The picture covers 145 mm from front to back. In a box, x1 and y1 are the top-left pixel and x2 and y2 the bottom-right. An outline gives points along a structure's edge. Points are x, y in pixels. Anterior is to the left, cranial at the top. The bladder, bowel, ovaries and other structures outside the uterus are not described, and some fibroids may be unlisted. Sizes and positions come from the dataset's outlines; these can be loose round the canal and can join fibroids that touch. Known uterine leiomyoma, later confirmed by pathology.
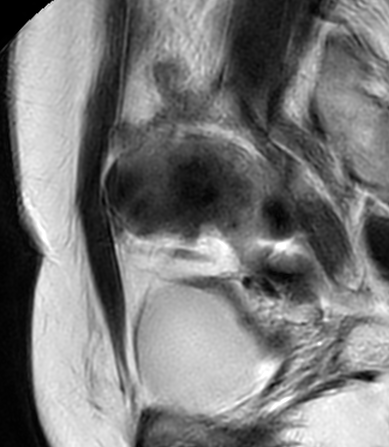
Pelvic MRI, T2-weighted sagittal image, cropped.
The plane lies through the lateral part of the uterus. This slice shows at least two myomas. Myoma 1: 23 x 18 mm, intramural/subserosal. Myoma 2: 20 x 16 mm. Both are hypointense to the myometrium on T2. Myoma 1 is larger on neighboring slices.
Uterus with any fibroids: box x1=103 y1=130 x2=257 y2=239.
Myoma 1 is seen at box x1=105 y1=160 x2=154 y2=218.
Myoma 2 is seen at box x1=173 y1=157 x2=218 y2=208.